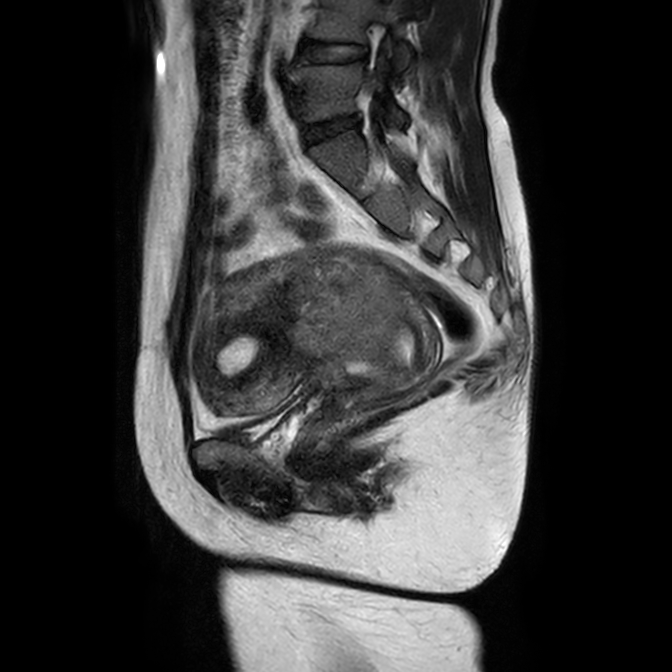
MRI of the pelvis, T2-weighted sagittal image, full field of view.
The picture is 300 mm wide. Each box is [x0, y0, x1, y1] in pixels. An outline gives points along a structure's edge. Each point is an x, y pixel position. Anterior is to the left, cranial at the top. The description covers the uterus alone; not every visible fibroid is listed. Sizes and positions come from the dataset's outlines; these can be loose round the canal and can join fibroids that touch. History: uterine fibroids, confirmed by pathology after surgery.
The plane lies through the uterine canal. A myoma measures 5.5 x 5.0 cm. It is larger on neighboring slices.
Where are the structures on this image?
Whole uterus: outline 322,249 365,256 389,270 422,302 439,339 429,367 413,383 394,389 371,389 350,376 317,369 271,410 240,417 209,411 192,382 189,361 195,319 206,295 238,270.
The uterine canal (part 1) is seen at outline 404,327 408,328 413,336 413,363 410,365 393,366 367,374 352,373 346,369 345,362 378,362 386,359 391,354 401,330.
The uterine canal (part 2) occupies outline 242,336 256,341 253,359 241,372 221,371 218,368 218,351 235,338.
The myoma is seen at outline 330,259 372,268 395,289 404,326 386,358 327,360 309,356 294,344 289,289 303,270.